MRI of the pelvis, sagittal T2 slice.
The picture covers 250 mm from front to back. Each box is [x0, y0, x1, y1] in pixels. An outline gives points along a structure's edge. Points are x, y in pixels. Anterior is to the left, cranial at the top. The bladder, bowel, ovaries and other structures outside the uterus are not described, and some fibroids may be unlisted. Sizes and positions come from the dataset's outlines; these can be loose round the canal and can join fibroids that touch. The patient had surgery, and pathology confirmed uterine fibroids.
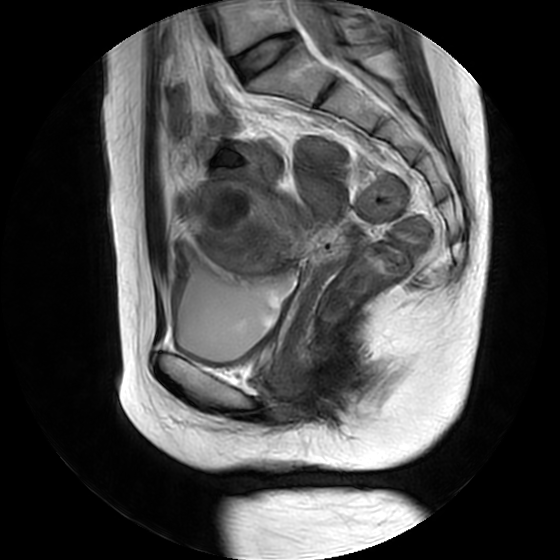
Findings: The slice passes through the lateral part of the uterus. There is a 22 x 17 mm myoma. On T2 it is hypointense relative to the myometrium.
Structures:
- Uterus with any fibroids: outline 230,178 268,183 308,209 311,228 295,258 263,271 237,271 204,251 178,199 199,184
- Myoma: outline 226,190 237,190 242,193 246,198 247,211 237,225 218,231 207,225 205,214 211,200
Impression: Uterine myoma, 22 x 17 mm in this plane.